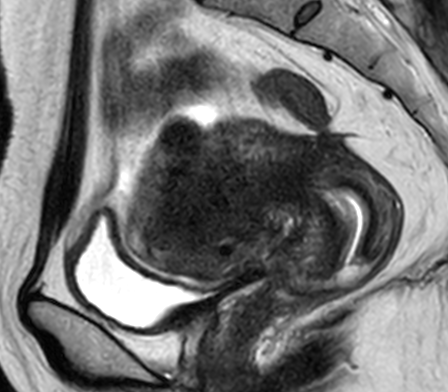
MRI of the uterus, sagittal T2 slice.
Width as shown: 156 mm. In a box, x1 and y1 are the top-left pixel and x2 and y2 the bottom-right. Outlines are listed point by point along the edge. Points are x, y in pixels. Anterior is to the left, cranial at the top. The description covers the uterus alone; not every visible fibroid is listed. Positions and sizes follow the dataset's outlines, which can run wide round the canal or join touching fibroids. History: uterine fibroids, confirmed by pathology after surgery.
This image runs through the endocervical canal, with the endometrium out of plane. An intramural fibroid measures 11 x 9 mm. On T2 it is hypointense relative to the myometrium.
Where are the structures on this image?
The uterus is seen at box x1=124 y1=116 x2=400 y2=292.
The endocervical canal lies at outline 314,187 349,187 363,199 367,209 369,224 362,240 360,262 344,272 336,272 336,266 343,254 343,247 347,240 347,226 339,213.
The fibroid is seen at box x1=161 y1=123 x2=192 y2=148.